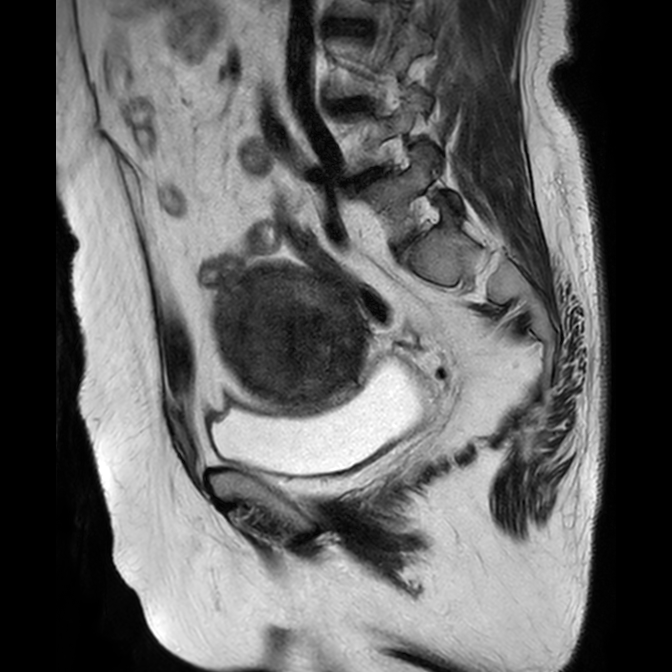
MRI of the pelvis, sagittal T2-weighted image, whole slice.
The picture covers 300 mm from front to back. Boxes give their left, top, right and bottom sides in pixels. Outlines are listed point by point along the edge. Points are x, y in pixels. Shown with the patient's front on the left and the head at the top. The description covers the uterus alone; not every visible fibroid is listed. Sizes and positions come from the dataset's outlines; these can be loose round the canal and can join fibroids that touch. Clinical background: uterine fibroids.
The plane lies through the lateral part of the uterus, away from the endometrium. There is a 56 x 51 mm fibroid. It is about isointense to the myometrium on T2.